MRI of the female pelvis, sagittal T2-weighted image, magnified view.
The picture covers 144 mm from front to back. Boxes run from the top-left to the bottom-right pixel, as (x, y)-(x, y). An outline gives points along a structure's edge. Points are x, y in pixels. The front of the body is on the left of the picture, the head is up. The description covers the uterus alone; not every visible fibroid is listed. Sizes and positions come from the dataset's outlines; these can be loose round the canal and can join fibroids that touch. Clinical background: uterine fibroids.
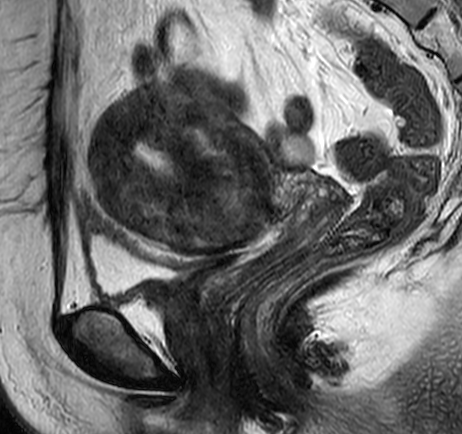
This image runs through the endometrial canal. A 3.1 x 2.7 cm leiomyoma is seen. This slice cuts it off-center. It is heterogeneous on T2, with areas of lower and higher signal.
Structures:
- Uterus: box (88, 82)-(271, 251)
- Endometrial canal: outline (138, 145) (144, 145) (166, 157) (171, 168) (169, 173) (156, 168) (147, 159) (139, 157) (135, 153)
- Leiomyoma: box (180, 154)-(264, 243)